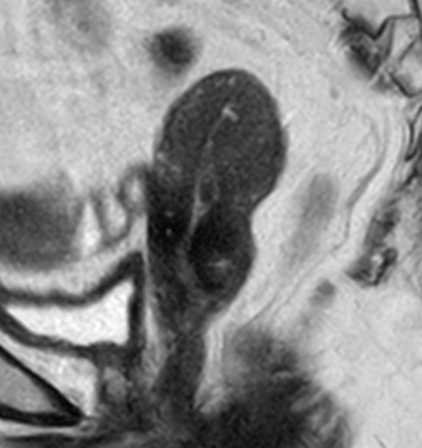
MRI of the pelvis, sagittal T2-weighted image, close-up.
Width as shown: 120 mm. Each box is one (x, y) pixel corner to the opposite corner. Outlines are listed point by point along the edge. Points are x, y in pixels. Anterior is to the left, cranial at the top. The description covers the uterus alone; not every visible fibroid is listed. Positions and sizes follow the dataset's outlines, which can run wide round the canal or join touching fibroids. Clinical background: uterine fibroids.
Findings: This image runs along the endocervical canal and up the endometrial canal. In this plane the uterus measures 7.1 x 3.8 cm, myomas included. There is an 8 x 4 mm submucosal myoma at (207, 184).
Impression: Submucosal uterine myoma, 8 x 4 mm in this plane.